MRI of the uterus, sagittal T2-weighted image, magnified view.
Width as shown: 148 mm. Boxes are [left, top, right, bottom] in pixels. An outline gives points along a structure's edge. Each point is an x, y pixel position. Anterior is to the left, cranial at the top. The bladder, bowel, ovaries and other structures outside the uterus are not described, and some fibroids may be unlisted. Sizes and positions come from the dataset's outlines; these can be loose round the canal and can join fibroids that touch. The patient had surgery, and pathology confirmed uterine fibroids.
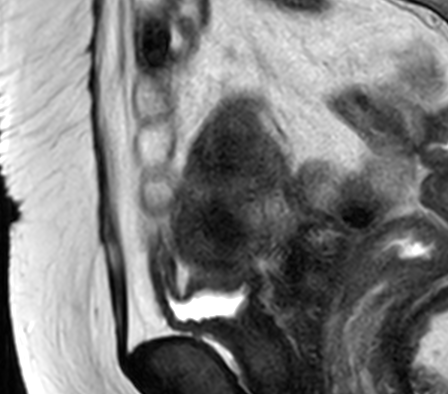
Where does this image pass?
The slice passes through the lateral part of the uterus, away from the endometrium.
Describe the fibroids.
An intramural/subserosal leiomyoma at (208, 235) measures 25 x 21 mm. It lies mostly within the myometrium and has a subserosal part. On T2 it is hypointense relative to the myometrium.
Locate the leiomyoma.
Box [178, 204, 245, 266].